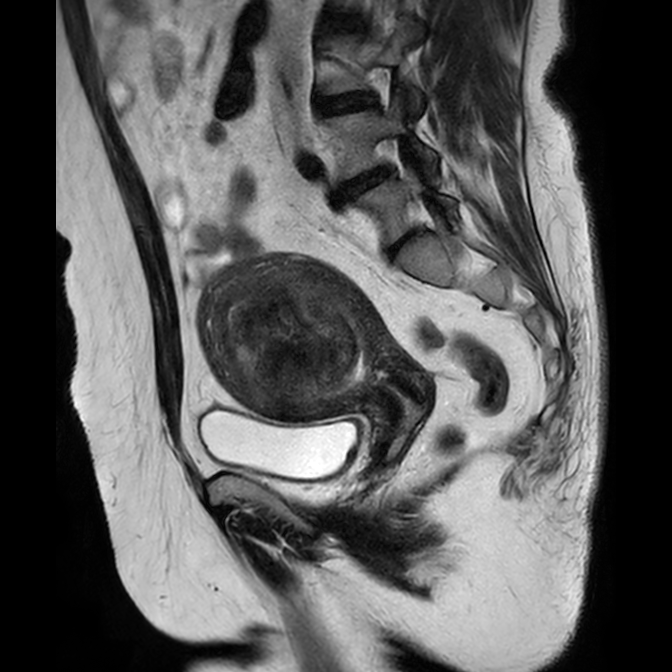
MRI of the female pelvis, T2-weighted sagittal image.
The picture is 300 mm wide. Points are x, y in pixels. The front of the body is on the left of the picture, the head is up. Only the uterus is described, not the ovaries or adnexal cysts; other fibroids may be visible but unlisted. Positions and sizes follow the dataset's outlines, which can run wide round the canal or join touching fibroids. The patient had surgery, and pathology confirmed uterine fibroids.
This image runs along the endocervical canal and up the endometrial canal. The uterus is 111 x 74 mm on this image, myomas included. There is a 60 x 51 mm myoma. It is heterogeneous on T2, with areas of lower and higher signal.
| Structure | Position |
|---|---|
| myometrium | (233, 284) |
| endocervical canal | (361, 373) |
| endometrial canal | (232, 309) |
| myoma | (295, 343) |